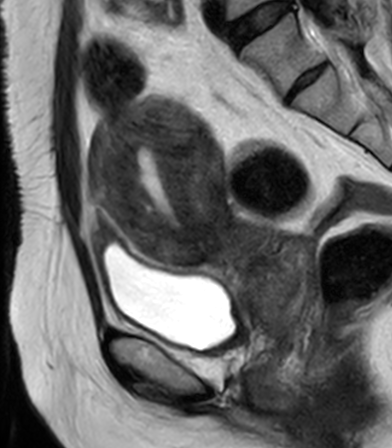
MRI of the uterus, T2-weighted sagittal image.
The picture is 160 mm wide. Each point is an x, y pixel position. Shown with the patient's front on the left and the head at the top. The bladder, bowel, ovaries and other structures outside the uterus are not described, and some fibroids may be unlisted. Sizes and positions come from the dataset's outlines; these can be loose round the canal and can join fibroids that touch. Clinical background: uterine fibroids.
Findings: The slice passes through the body of the uterus and its endometrium. An intramural leiomyoma in the posterior body just below the fundus measures 1.1 x 0.6 cm. It lies 6 mm from the endometrium. Endometrial thickness is about 6 mm here.
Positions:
- Myometrium: (266, 263)
- Endometrial canal: (151, 176)
- Leiomyoma: (179, 152)
Impression: Intramural uterine leiomyoma, 1.1 x 0.6 cm in this plane.